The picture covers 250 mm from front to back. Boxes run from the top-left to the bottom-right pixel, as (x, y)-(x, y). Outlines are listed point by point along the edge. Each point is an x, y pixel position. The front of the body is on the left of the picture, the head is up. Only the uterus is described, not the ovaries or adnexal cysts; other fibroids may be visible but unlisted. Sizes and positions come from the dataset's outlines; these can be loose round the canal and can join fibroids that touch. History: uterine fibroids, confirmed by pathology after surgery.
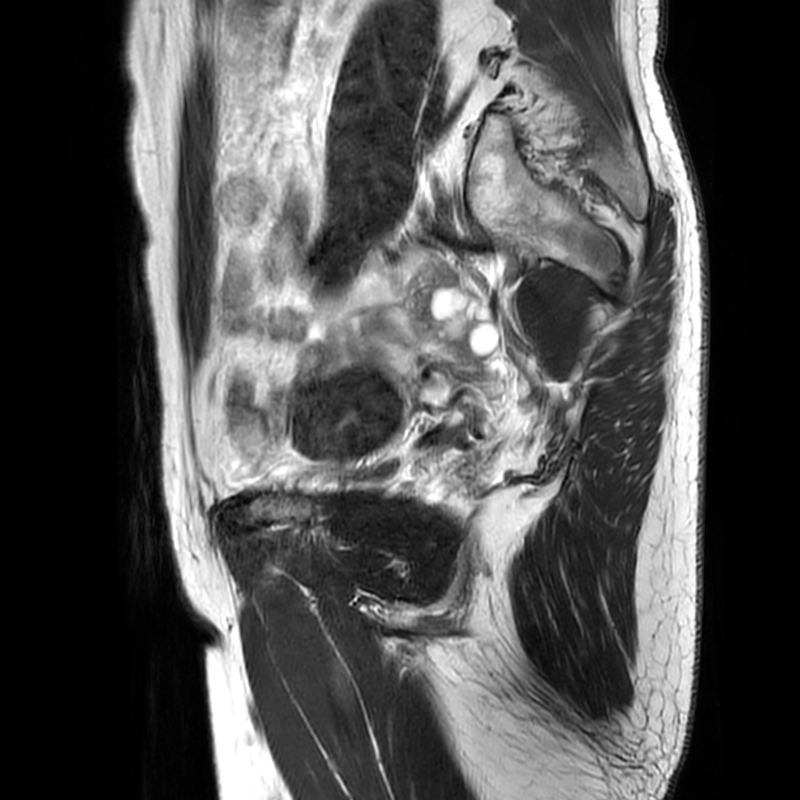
MRI of the female pelvis, sagittal T2-weighted image, whole slice.
This image runs through a fibroid, away from the endometrium. A myoma measures 36 x 28 mm. It is T2 hypointense to the myometrium.